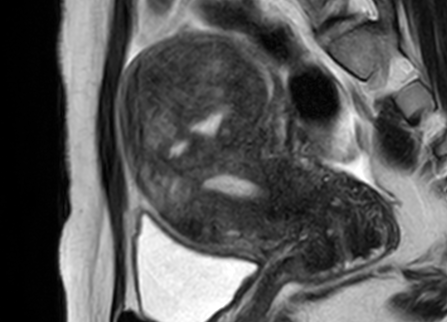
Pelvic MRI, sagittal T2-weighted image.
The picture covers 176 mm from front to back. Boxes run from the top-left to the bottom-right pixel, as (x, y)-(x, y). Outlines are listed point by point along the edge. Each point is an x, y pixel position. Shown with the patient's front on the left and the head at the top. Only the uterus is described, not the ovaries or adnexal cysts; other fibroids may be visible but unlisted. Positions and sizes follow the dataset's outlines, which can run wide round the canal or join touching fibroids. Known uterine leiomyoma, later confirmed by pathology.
The plane lies along the endocervical canal and up the endometrial canal. The uterus is anteverted. Size of the uterus in this plane: 12.3 x 7.6 cm, fibroids included. There is a 5.9 x 4.8 cm fibroid in the posterior body and fundus. It is T2 isointense to the myometrium.
Structures:
- Whole uterus: box (117, 32)-(385, 269)
- Endometrium: box (202, 174)-(262, 199)
- Endocervical canal: box (333, 215)-(349, 261)
- Fibroid: box (122, 43)-(267, 169)